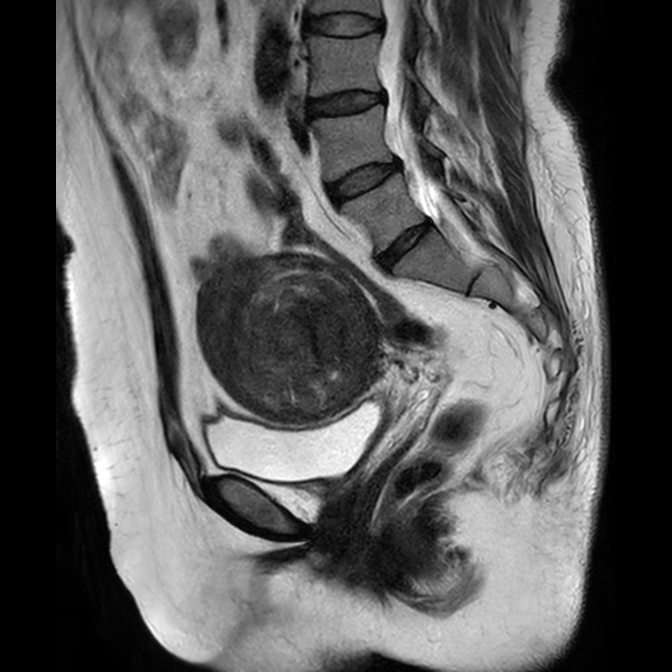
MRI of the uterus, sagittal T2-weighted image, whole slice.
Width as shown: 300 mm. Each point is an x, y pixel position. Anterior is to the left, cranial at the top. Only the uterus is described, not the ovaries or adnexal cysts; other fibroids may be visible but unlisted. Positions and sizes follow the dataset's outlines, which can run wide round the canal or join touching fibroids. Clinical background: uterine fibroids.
The slice passes through the lateral part of the uterus. A 6.4 x 6.1 cm fibroid is seen. It has heterogeneous T2 signal.
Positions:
- Myometrium: (220, 300)
- Fibroid: (299, 344)